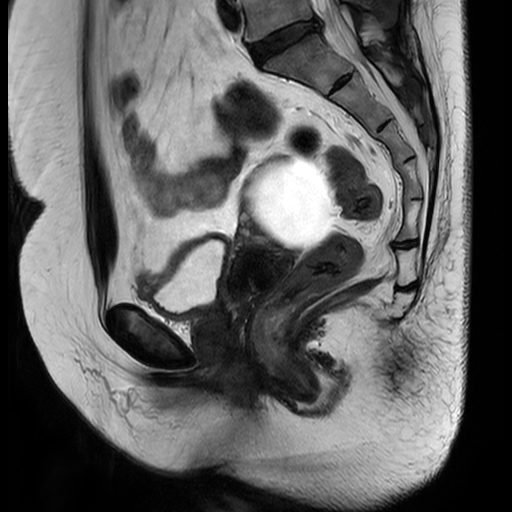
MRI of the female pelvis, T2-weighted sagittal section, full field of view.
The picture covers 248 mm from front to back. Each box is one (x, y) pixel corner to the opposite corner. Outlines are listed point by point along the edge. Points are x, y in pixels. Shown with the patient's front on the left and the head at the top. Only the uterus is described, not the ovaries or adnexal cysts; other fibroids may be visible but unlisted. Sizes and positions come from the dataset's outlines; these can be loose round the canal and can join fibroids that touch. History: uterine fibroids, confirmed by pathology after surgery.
Level: through the endocervical canal, with the endometrium out of plane.
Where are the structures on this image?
The whole uterus occupies outline 276,155 288,156 291,161 274,162 256,171 246,186 245,205 270,238 293,251 286,257 279,276 271,284 245,301 233,302 226,292 224,276 237,234 242,185 250,171.
The endocervical canal lies at box (249, 277) to (257, 294).